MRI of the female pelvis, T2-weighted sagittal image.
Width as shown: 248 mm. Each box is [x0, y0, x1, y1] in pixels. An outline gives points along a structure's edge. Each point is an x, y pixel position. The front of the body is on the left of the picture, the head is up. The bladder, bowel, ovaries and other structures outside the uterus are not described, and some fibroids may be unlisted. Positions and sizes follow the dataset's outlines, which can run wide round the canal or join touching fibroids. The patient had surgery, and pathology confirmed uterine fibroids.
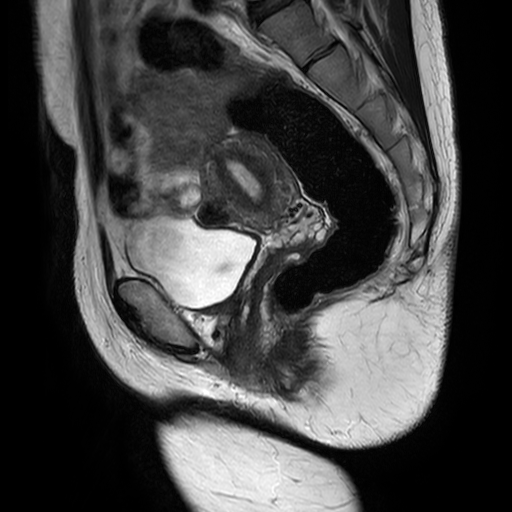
Level: through the body of the uterus and its endometrium. A leiomyoma in the anterior uterine body measures 15 x 15 mm. It is T2 hypointense to the myometrium. The endometrium is about 7 mm thick on this image.
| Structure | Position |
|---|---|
| whole uterus | box [199, 136, 299, 229] |
| endometrium | outline 225,159 242,165 258,181 262,191 262,196 258,203 254,201 240,183 233,177 227,168 |
| leiomyoma | box [199, 197, 228, 223] |